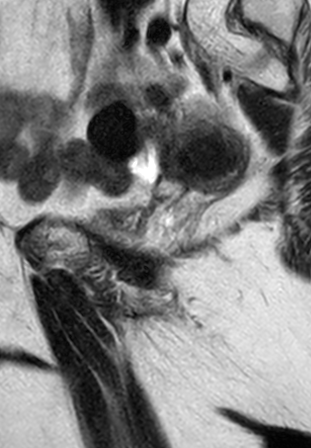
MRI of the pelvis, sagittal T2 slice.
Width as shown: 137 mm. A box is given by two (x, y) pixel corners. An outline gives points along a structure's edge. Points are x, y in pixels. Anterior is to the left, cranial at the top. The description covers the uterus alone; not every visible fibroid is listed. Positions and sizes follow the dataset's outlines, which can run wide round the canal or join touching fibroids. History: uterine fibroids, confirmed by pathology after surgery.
The plane lies through the lateral part of the uterus, away from the endometrium. At least two fibroids are seen. Fibroid 1 at (111, 131): 26 x 22 mm. Fibroid 2 at (208, 156): 27 x 20 mm, intramural. Both are hypointense to the myometrium on T2.